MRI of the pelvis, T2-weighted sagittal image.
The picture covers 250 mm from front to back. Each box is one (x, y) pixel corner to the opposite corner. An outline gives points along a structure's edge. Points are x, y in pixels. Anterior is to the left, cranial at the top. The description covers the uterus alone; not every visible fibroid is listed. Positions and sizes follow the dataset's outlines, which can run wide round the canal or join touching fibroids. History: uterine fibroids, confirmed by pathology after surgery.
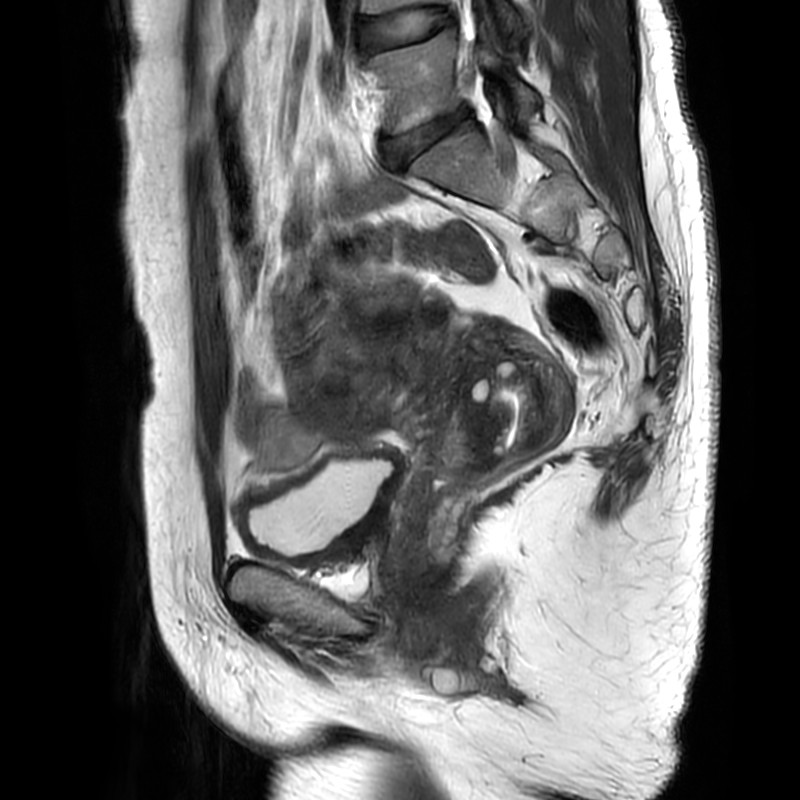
The slice passes through the endocervical canal, with the endometrium out of plane. This slice shows at least three myomas. Myoma 1: 34 x 24 mm, T2 isointense to the myometrium. Myoma 2: 15 x 10 mm, intramural, T2 hypointense to the myometrium. Myoma 3: 11 x 10 mm, intramural, T2 hypointense to the myometrium. At least four nabothian cysts are seen, the largest 8 mm.
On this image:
- Whole uterus: box (270, 268) to (565, 479)
- Endocervical canal: box (492, 383) to (528, 453)
- Myoma 1: box (292, 366) to (397, 438)
- Myoma 2: box (364, 304) to (409, 336)
- Myoma 3: box (417, 297) to (445, 332)
- Nabothian cyst 1: box (473, 379) to (489, 401)
- Nabothian cyst 2: box (497, 363) to (514, 375)
- Nabothian cyst 3: box (494, 447) to (501, 453)
- Nabothian cyst 4: box (502, 428) to (507, 432)